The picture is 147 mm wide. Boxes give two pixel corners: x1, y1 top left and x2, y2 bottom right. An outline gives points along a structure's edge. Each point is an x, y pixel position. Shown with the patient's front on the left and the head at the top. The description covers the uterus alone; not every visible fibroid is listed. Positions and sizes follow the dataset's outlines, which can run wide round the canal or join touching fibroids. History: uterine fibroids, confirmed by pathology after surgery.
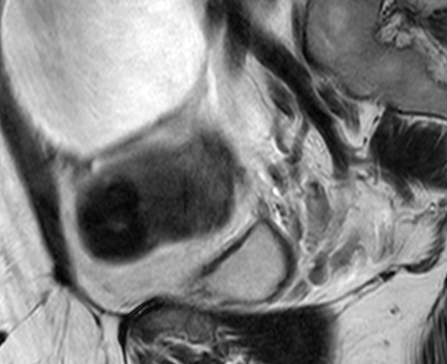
Pelvic MRI, sagittal T2-weighted image, close-up.
The slice passes through the lateral part of the uterus, away from the endometrium. An intramural/subserosal fibroid at (110, 222) measures 2.9 x 2.5 cm. It bulges the serosal contour. It is T2 hypointense to the myometrium.